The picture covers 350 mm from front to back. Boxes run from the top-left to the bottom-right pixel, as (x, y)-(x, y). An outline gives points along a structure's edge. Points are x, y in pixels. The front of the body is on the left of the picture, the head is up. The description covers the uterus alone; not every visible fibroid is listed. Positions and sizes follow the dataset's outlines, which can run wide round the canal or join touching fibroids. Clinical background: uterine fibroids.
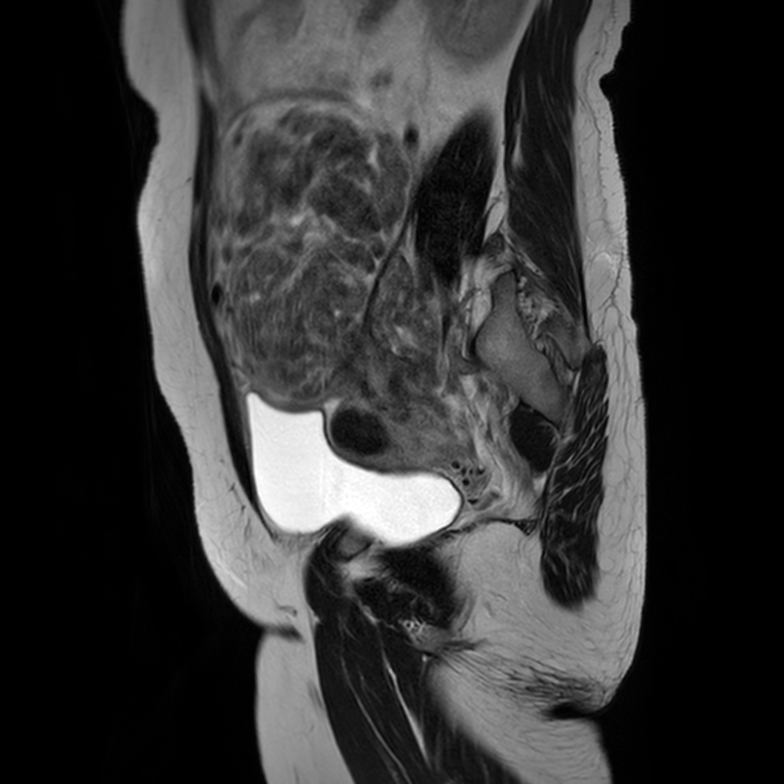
MRI of the female pelvis, T2-weighted sagittal section.
Level: through the lateral part of the uterus, away from the endometrium. At least two fibroids are seen. Fibroid 1 at (314, 284): 16.6 x 11.7 cm, subserosal. Fibroid 2 at (355, 429): 3.0 x 2.2 cm, intramural/subserosal, T2 hypointense to the myometrium. Fibroid 1 is mostly exophytic.